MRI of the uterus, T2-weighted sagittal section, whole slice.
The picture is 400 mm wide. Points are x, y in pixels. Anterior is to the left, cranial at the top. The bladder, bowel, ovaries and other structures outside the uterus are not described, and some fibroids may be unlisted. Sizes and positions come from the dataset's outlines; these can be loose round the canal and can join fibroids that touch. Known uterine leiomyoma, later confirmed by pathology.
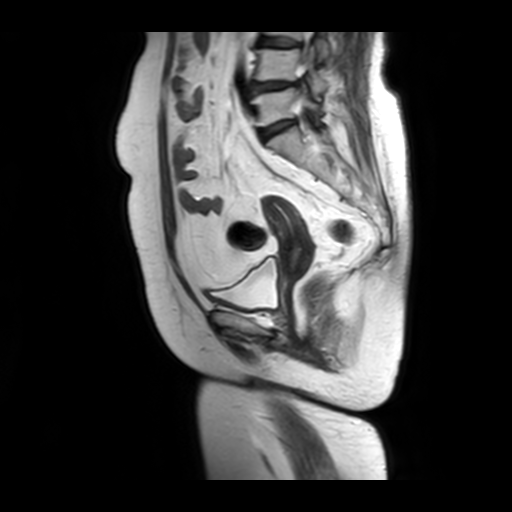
The slice passes along the endocervical canal and up the endometrial canal. The uterus lies anteverted. The uterus is 6.9 x 3.4 cm on this image. Endometrial thickness is about 3 mm here.
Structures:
- Myometrium: (277, 223)
- Endocervical canal: (295, 252)